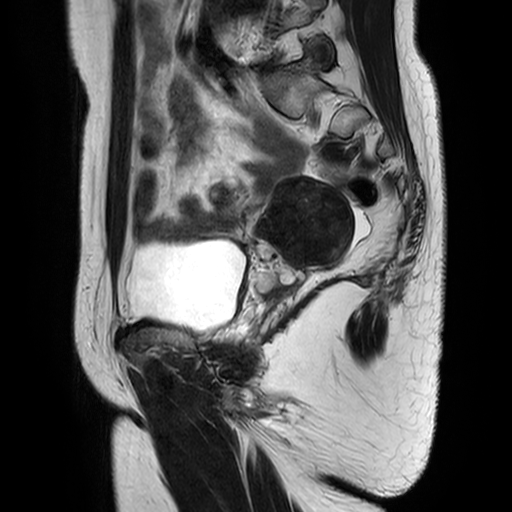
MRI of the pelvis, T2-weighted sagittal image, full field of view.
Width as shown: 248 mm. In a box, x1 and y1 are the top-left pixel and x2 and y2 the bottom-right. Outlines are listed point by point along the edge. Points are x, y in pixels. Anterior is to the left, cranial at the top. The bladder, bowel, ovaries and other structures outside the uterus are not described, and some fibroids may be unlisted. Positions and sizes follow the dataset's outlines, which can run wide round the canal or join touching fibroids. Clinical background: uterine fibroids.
This image runs through a fibroid, away from the endometrium. There is a 48 x 44 mm fibroid. It is T2 hypointense to the myometrium.
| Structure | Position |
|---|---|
| fibroid | box x1=253 y1=178 x2=351 y2=269 |